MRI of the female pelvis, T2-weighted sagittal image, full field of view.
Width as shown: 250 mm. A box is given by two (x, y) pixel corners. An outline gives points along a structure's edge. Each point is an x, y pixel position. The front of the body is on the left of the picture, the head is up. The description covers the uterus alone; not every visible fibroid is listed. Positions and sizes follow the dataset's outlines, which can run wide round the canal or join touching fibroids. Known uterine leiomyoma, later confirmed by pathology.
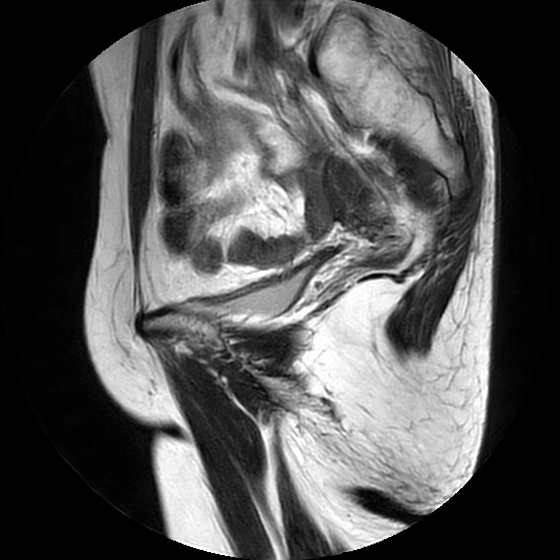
The slice passes through the lateral part of the uterus. A 9 x 8 mm intramural fibroid is seen at (366, 194). It is about isointense to the myometrium on T2.